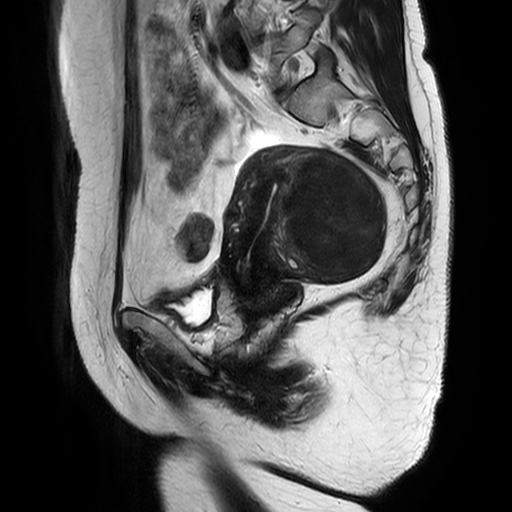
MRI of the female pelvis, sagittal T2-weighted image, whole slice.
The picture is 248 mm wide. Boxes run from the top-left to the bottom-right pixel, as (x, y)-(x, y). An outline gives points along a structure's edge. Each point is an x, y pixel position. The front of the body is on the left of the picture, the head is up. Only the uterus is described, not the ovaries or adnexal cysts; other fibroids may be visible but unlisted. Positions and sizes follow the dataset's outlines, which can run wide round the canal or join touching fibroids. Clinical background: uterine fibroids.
Level: through the endometrial canal. A 67 x 58 mm fibroid is seen in the posterior uterine body. It is about isointense to the myometrium on T2.